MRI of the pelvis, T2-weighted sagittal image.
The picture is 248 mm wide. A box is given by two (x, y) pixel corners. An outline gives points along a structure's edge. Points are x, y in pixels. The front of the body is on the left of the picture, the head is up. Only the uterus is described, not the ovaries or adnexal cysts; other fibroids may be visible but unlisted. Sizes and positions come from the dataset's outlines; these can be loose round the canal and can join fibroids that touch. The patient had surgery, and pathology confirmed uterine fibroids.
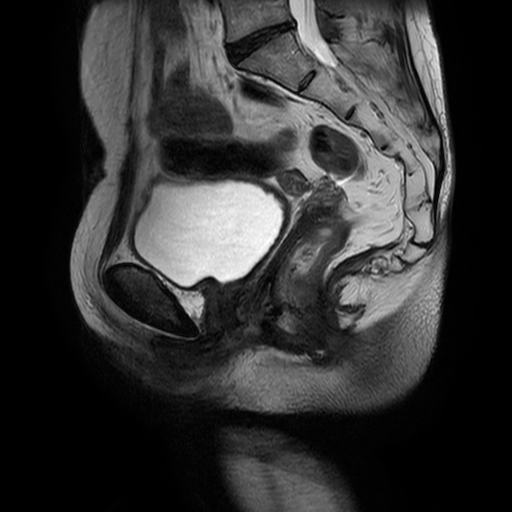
This image runs through the lateral part of the uterus.
The whole uterus is seen at box (277, 169)-(310, 195).